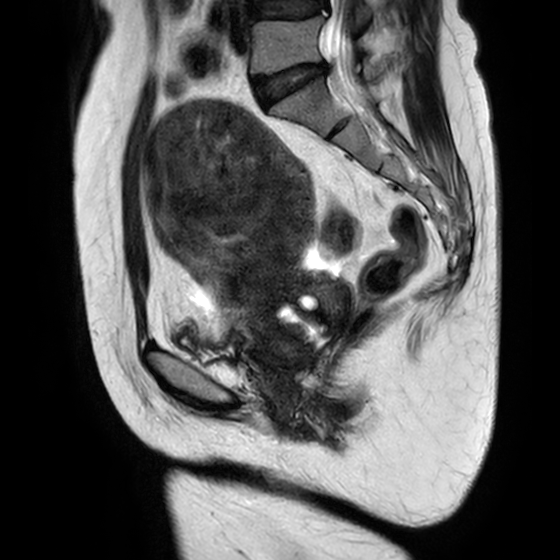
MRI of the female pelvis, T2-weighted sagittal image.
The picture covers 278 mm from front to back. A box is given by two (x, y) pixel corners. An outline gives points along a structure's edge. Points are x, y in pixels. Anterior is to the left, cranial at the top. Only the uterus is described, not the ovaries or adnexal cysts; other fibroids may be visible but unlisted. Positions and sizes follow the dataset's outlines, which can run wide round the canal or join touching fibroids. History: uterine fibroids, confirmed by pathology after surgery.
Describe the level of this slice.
The plane lies through the cervix and its canal but beside the endometrium.
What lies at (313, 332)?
Endocervical canal.
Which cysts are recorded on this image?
There is a nabothian cyst of 10 mm.
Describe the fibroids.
There is an 81 x 64 mm intramural leiomyoma. It has heterogeneous T2 signal.
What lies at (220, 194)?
Leiomyoma.
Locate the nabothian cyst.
Box (298, 296)-(317, 310).